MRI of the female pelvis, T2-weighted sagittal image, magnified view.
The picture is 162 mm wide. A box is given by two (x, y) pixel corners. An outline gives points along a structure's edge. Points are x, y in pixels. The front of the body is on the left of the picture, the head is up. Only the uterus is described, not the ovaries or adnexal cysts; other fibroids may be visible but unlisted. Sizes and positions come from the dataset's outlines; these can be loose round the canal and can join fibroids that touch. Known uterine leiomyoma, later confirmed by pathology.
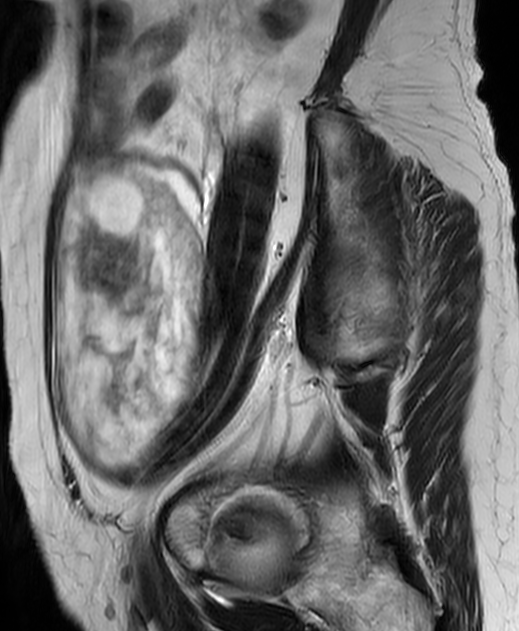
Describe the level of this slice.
Level: through fibroid tissue at the edge of the uterus.
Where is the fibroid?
Box (54, 159)-(203, 469).
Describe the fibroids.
A 9.8 x 5.2 cm fibroid is seen. This slice cuts it off-center. It is heterogeneous on T2, with areas of lower and higher signal.